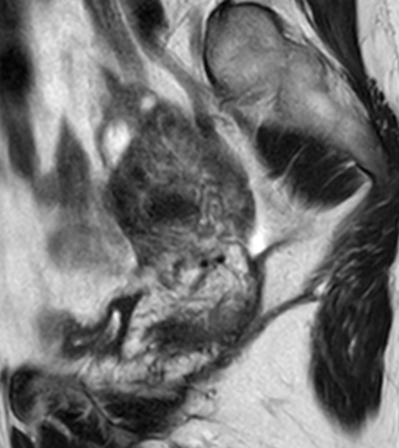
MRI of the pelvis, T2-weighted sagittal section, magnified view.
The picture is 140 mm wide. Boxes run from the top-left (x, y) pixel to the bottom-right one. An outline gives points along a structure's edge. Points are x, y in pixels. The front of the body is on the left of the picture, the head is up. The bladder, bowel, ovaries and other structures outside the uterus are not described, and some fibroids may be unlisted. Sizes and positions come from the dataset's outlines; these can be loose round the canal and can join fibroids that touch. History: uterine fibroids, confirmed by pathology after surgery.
Level: through the lateral part of the uterus, away from the endometrium. This slice shows at least three leiomyomas. Leiomyoma 1: 19 x 11 mm, intramural, T2 hypointense to the myometrium. Leiomyoma 2: 19 x 10 mm, intramural, T2 hypointense to the myometrium. Leiomyoma 3: 7 x 5 mm, intramural.
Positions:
- Uterus: box (102, 103) to (253, 270)
- Leiomyoma 1: box (146, 193) to (199, 223)
- Leiomyoma 2: box (113, 191) to (146, 234)
- Leiomyoma 3: box (132, 167) to (148, 183)